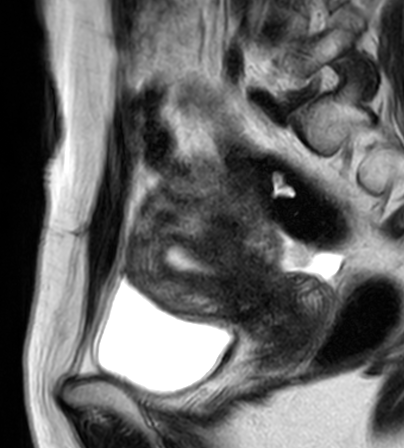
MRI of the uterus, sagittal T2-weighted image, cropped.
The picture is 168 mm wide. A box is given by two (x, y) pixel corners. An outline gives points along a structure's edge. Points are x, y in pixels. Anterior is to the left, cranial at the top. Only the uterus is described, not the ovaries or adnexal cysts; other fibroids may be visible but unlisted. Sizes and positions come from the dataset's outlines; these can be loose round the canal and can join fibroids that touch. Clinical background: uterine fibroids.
This image runs through the endometrial canal. There is a 19 x 16 mm intramural leiomyoma in the posterior body. It is hypointense to the myometrium on T2.
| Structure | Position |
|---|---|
| whole uterus | box (127, 161)-(324, 344) |
| endometrium | box (167, 246)-(215, 273) |
| leiomyoma | box (203, 213)-(246, 248) |